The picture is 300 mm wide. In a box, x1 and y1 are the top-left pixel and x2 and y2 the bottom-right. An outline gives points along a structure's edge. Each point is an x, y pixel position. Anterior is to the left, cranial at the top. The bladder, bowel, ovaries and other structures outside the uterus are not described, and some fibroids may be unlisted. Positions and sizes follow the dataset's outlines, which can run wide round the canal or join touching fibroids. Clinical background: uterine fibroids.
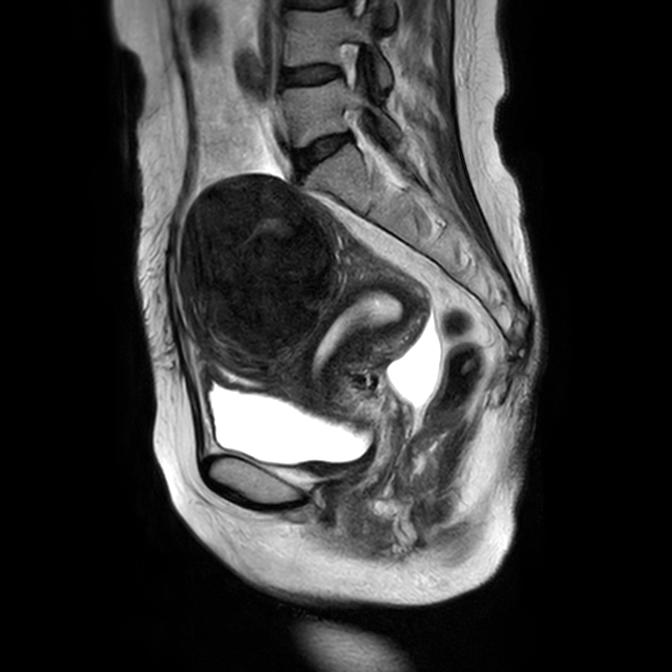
MRI of the female pelvis, T2-weighted sagittal section, full field of view.
Level: through the body of the uterus and its endometrium. There is an 88 x 72 mm intramural/subserosal fibroid. It is T2 hypointense to the myometrium. Endometrial thickness is about 12 mm here.